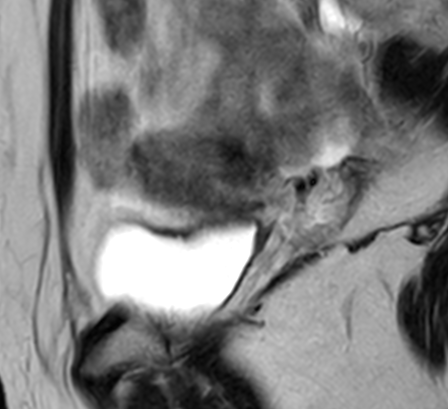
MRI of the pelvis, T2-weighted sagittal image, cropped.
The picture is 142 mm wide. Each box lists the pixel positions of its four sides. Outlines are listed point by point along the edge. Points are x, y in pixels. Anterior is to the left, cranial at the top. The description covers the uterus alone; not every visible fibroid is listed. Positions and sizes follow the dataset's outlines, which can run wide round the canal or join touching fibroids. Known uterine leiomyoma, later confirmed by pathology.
Level: through the lateral part of the uterus.
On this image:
- Uterus with any fibroids: outline (171, 126) (225, 135) (262, 157) (277, 171) (275, 195) (266, 204) (247, 209) (162, 204) (146, 198) (131, 176) (132, 146) (142, 134)